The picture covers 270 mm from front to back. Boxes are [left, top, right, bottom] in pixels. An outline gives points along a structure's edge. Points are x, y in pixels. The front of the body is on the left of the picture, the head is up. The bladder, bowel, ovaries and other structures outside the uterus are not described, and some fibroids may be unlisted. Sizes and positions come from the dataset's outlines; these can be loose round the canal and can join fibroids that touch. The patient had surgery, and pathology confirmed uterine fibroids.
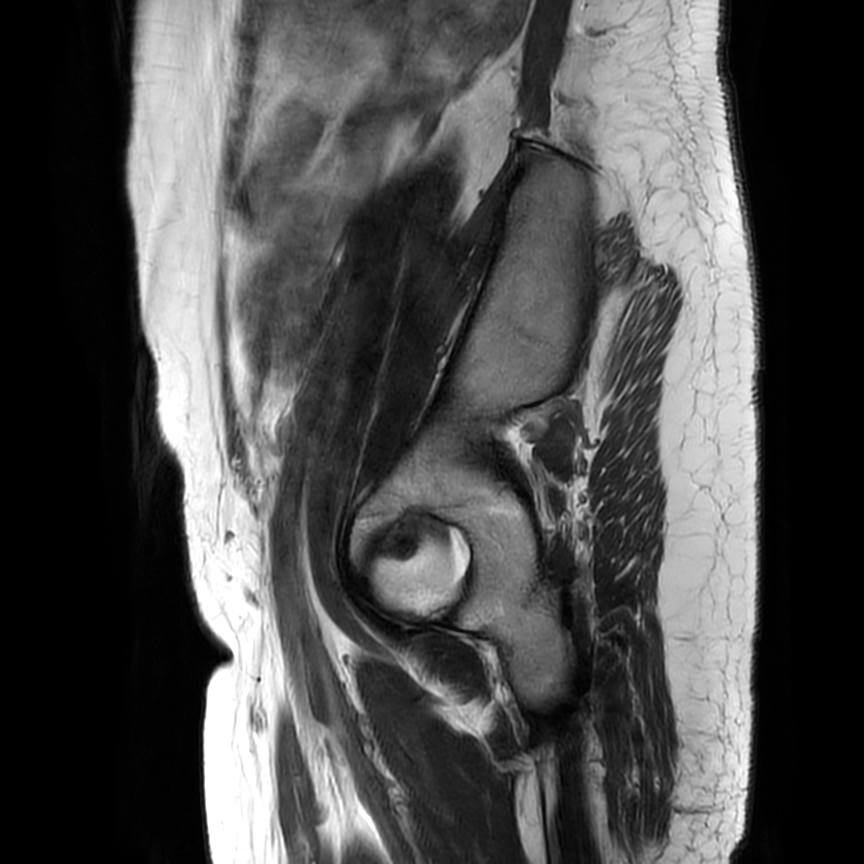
MRI of the uterus, T2-weighted sagittal image, full field of view.
This image runs through the lateral part of the uterus, away from the endometrium.
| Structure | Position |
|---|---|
| uterus | box [238, 227, 341, 383] |